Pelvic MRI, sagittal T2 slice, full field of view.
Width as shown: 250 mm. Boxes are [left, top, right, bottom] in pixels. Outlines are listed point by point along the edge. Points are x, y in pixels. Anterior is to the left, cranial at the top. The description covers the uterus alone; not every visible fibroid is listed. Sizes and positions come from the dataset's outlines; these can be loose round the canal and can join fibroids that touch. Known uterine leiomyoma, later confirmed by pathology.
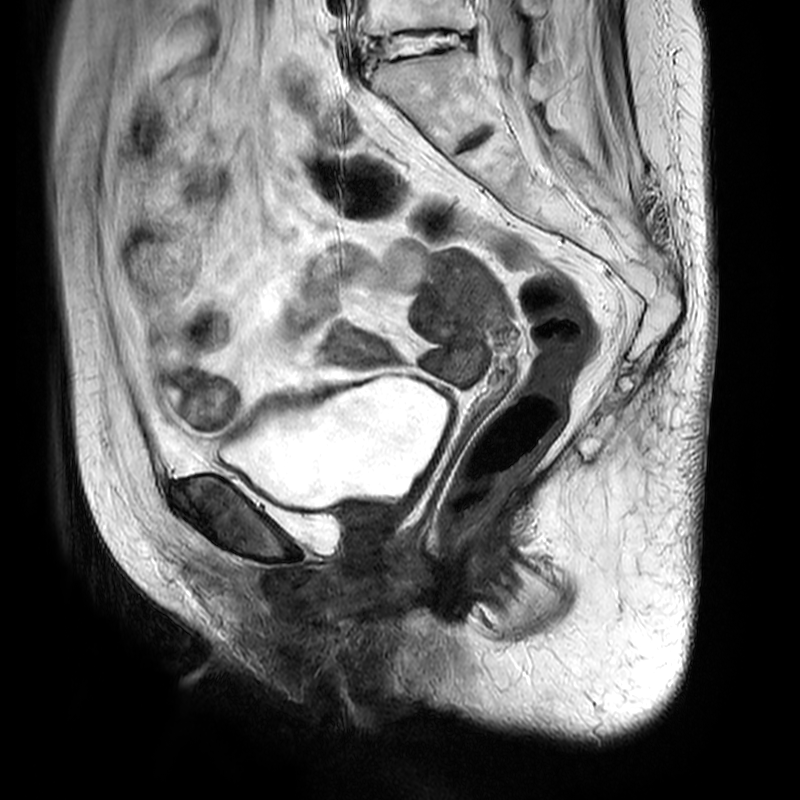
Level: through the lateral part of the uterus, away from the endometrium.
The uterus with any fibroids is seen at outline 452,249 476,256 508,297 519,331 515,343 503,353 482,327 458,313 436,292 431,257 436,252.